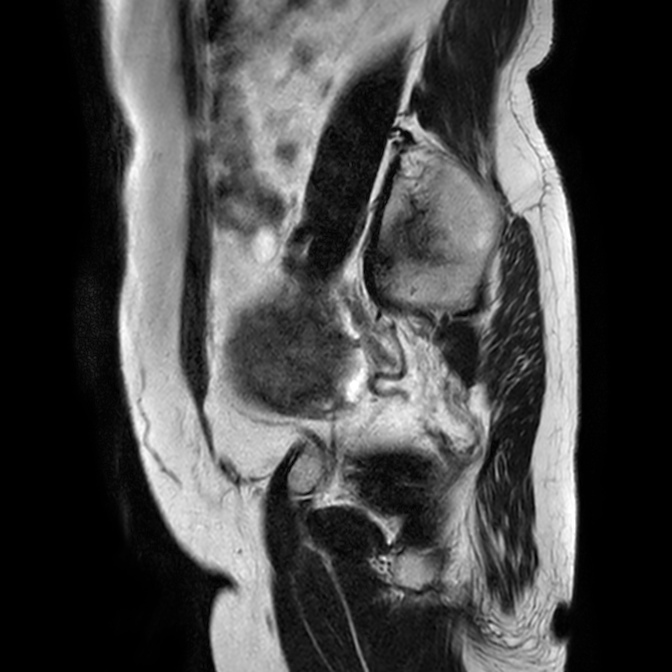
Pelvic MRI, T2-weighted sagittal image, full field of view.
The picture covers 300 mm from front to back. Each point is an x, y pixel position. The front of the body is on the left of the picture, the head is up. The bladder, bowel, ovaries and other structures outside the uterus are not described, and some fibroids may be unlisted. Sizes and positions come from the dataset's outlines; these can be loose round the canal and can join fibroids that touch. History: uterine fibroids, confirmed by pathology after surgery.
Level: through the lateral part of the uterus.
Myometrium: (290, 354).